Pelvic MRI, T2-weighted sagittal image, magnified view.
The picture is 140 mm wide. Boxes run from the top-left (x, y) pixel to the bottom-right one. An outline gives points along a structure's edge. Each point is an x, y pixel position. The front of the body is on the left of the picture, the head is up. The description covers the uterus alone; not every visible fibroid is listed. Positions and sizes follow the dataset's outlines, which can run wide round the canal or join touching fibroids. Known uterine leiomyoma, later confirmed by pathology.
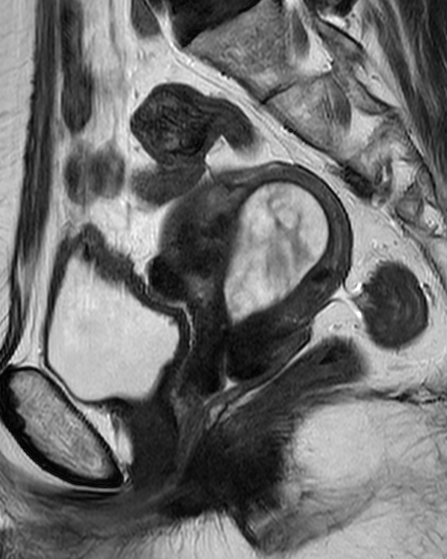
The slice passes through the endometrial and endocervical canals. At least three fibroids are seen. Fibroid 1: 2.2 x 1.7 cm, in the anterior body just above the isthmus, T2 hypointense to the myometrium. Fibroid 2: 1.7 x 1.0 cm, intramural/subserosal, at the anterior isthmus, T2 hypointense to the myometrium. Fibroid 3: 7 x 4 mm, low in the posterior body, near the isthmus. This slice cuts fibroid 1 off-center.
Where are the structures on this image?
The uterus with any fibroids is seen at box (146, 161) to (352, 399).
Endometrial and endocervical canal: box (224, 181) to (328, 323).
The endocervical canal is seen at outline 225,356 230,377 233,381 237,383 234,386 229,387 227,390 223,391 226,386 227,379 227,373 225,368.
Fibroid 1 occupies box (178, 214) to (229, 278).
Fibroid 2 occupies box (146, 255) to (186, 301).
Fibroid 3: box (313, 269) to (332, 281).